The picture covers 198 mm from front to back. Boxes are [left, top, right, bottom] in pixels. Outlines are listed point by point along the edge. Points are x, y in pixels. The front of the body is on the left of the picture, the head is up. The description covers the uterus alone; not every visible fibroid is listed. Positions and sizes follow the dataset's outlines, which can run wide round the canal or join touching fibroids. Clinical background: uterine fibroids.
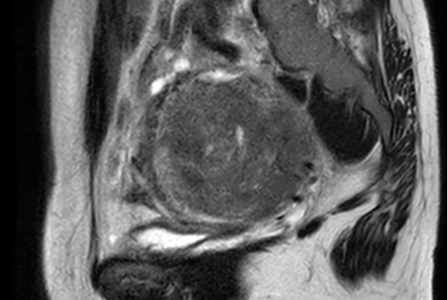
MRI of the pelvis, sagittal T2 slice, close-up.
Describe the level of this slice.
This image runs through the lateral part of the uterus.
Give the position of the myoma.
Box [154, 72, 314, 221].
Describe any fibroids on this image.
There is a 73 x 68 mm myoma. It is about isointense to the myometrium on T2.